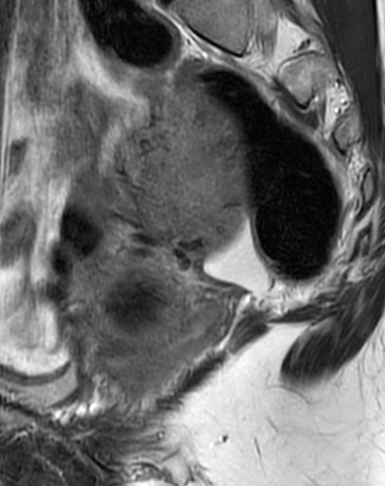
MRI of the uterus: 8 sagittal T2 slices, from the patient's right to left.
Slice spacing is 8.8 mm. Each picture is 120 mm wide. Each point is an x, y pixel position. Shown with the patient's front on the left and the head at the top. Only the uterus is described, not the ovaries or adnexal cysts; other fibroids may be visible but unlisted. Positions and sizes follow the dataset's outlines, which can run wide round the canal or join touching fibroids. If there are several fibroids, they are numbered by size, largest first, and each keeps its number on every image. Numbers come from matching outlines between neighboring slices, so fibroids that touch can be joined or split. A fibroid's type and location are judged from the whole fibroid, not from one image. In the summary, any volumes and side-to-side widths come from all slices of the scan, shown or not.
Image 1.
This image runs through the right lateral part of the uterus. At least one leiomyoma is seen. Leiomyoma 2: 2.4 x 1.8 cm, T2 hypointense to the myometrium. This slice cuts leiomyoma 2 off-center. Points: myometrium (178, 176), leiomyoma 2 (133, 298).
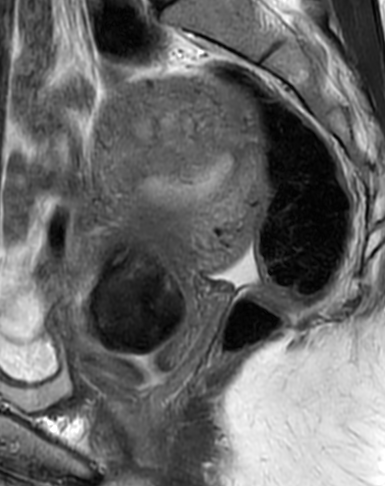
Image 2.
This image runs along the endocervical canal and up the endometrial canal. This slice shows at least two leiomyomas. Leiomyoma 1: 3.0 x 1.7 cm, T2 isointense to the myometrium. Leiomyoma 2: 3.6 x 3.2 cm, T2 hypointense to the myometrium. Points: myometrium (194, 241), endometrium (172, 194), endocervical canal (145, 362), leiomyoma 1 (180, 121), leiomyoma 2 (136, 307).
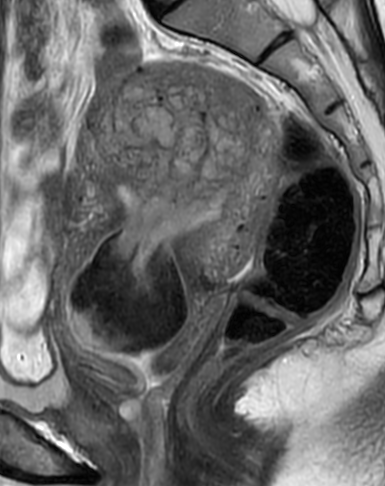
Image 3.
Level: through the endometrial and endocervical canals. At least two leiomyomas are seen. Leiomyomas 1 and 2: 9.0 x 5.1 cm together, as they touch, heterogeneous T2 signal. Points: myometrium (207, 255), endocervical canal (139, 365), endometrium (part 1) (209, 213), endometrium (part 2) (124, 192), leiomyomas 1 and 2 (176, 147).
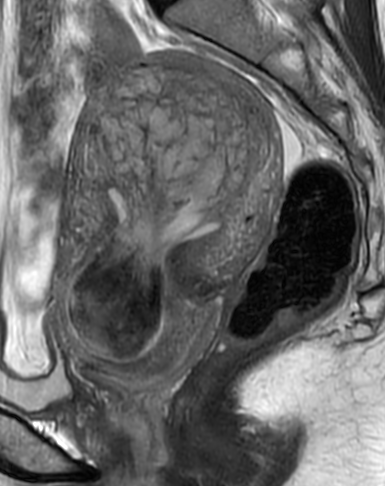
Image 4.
The plane lies through the endometrial and endocervical canals. At least two leiomyomas are seen. Leiomyomas 1 and 2: 9.3 x 5.6 cm together, as they touch, heterogeneous T2 signal. Points: myometrium (192, 270), endocervical canal (154, 340), endometrium (part 1) (115, 194), endometrium (part 2) (209, 228), leiomyomas 1 and 2 (181, 150).
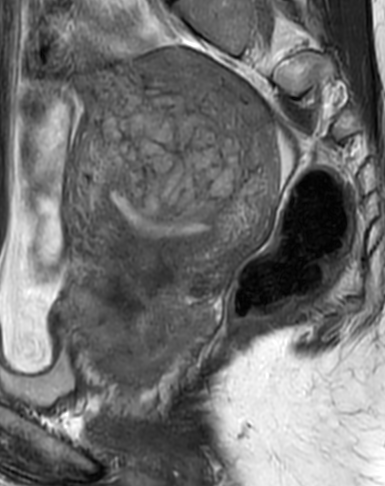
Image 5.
The plane lies through the endometrial canal. At least two leiomyomas are seen. Leiomyoma 1: 6.3 x 4.4 cm, transmural (submucosal/subserosal), T2 isointense to the myometrium. Leiomyoma 2: 2.1 x 1.4 cm, T2 hypointense to the myometrium. Leiomyoma 1 takes up nearly the full thickness of the myometrium, from endometrium to serosa. Points: myometrium (172, 271), endometrium (145, 225), leiomyoma 1 (179, 154), leiomyoma 2 (123, 300).
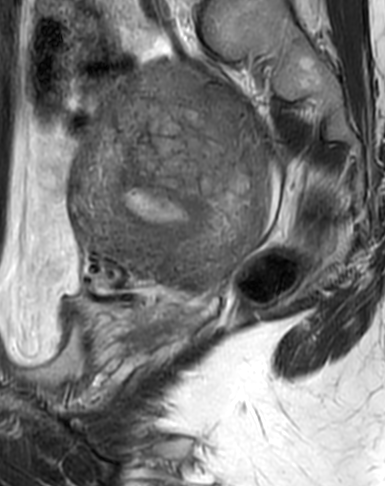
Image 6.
The plane lies through the body of the uterus and its endometrium. One leiomyoma is recorded on this image. Leiomyoma 1: 3.4 x 2.5 cm, T2 isointense to the myometrium. Points: myometrium (193, 254), endometrium (141, 202), leiomyoma 1 (177, 148).
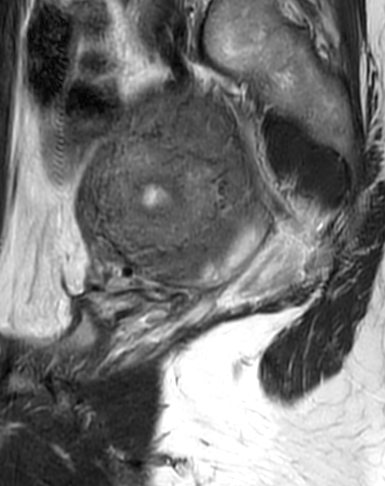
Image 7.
The plane lies through the edge of the endometrial canal. Points: myometrium (177, 135), endometrium (153, 194).
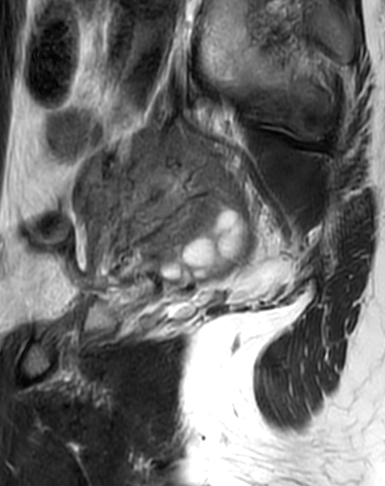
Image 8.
The plane lies through the left lateral part of the uterus. Points: myometrium (142, 200).
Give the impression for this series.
With any fibroids the uterus measures about 10.4 x 6.8 x 7.0 cm (two sagittal diameters x width) and 270 mL. At least two leiomyomas are recorded. Leiomyoma 1, the largest (image 5): 6.3 x 4.4 x 4.0 cm, transmural (submucosal/subserosal), T2 isointense to the myometrium. The leiomyomas together take up about 85 mL. Pathology after surgery confirmed uterine fibroids.